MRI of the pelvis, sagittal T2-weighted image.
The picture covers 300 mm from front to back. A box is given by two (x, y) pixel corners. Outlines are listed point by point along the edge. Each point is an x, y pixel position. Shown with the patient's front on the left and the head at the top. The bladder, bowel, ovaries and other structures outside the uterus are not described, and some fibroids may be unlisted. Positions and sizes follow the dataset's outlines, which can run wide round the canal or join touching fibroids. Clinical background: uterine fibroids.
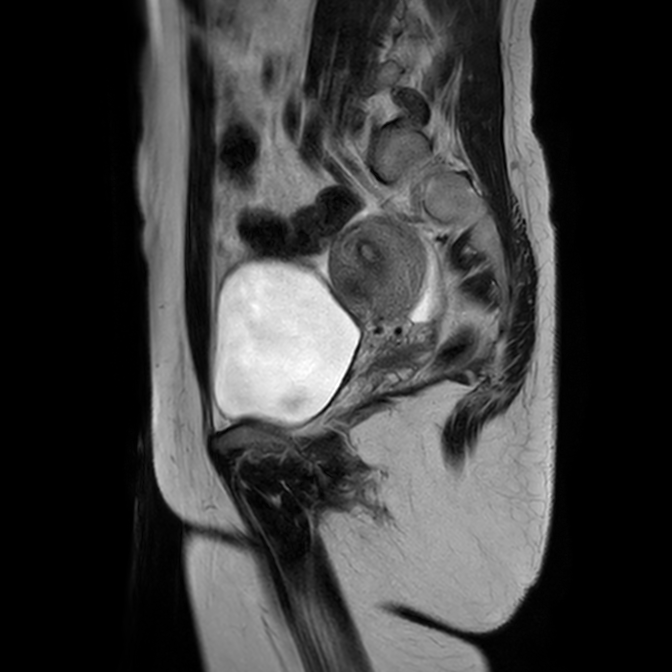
This image runs through the edge of the endometrial canal. A fibroid low in the anterior body, near the isthmus measures 6 x 5 mm. This slice cuts it off-center.
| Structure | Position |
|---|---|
| whole uterus | outline (365, 216) (405, 220) (426, 247) (423, 292) (408, 313) (396, 319) (360, 319) (330, 277) (333, 240) |
| endometrium | box (363, 246)-(374, 260) |
| fibroid | box (349, 283)-(360, 294) |